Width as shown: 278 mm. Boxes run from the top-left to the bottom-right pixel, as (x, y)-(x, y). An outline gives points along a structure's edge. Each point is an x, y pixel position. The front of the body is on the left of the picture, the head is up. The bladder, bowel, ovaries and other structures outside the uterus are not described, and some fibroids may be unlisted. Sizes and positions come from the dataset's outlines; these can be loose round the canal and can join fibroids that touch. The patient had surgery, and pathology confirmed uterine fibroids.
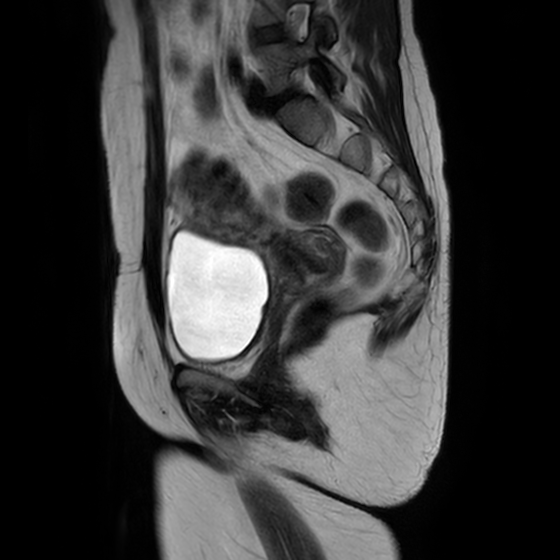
MRI of the female pelvis, sagittal T2 slice, full field of view.
The plane lies through the cervix and its canal but beside the endometrium. A 1.1 x 0.8 cm intramural/subserosal leiomyoma is seen at (323, 246). It is larger on neighboring slices. It is T2 isointense to the myometrium.